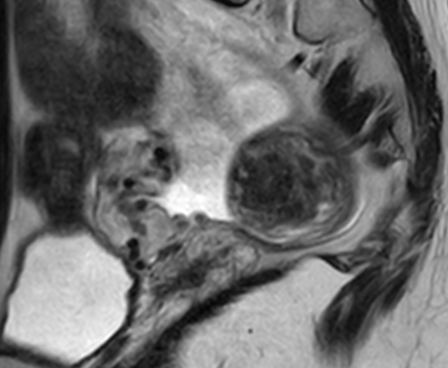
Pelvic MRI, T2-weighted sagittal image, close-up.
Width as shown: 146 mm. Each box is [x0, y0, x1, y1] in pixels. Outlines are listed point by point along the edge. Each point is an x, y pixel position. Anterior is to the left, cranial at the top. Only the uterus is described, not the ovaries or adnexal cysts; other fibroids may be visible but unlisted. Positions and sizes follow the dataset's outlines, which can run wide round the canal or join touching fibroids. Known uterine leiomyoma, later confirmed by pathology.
The plane lies through a fibroid, away from the endometrium. There is a 43 x 40 mm leiomyoma. It has heterogeneous T2 signal.
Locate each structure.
The leiomyoma lies at outline 285,124 316,131 337,143 349,160 355,182 355,201 346,223 329,235 293,247 270,244 249,232 229,200 238,151 265,128.